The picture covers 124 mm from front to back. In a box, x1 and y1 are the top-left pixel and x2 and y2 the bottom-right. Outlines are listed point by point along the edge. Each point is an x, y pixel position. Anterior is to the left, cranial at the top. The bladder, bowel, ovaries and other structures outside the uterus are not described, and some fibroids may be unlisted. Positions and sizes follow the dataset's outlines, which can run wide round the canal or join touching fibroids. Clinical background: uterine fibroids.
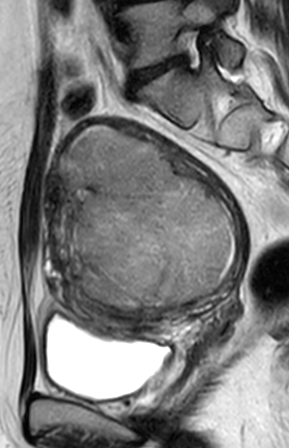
MRI of the uterus, sagittal T2 slice, magnified view.
Level: through the lateral part of the uterus. There is a 90 x 73 mm fibroid. It has intermediate T2 signal.
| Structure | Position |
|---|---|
| uterus with any fibroids | outline 100,114 153,129 206,162 235,194 248,221 251,244 239,298 174,338 90,328 59,306 41,265 41,184 53,146 74,123 |
| fibroid | outline 97,128 116,128 156,143 175,173 209,184 229,202 235,258 204,297 146,312 123,310 94,299 72,276 67,231 92,203 94,190 65,181 56,161 71,138 |